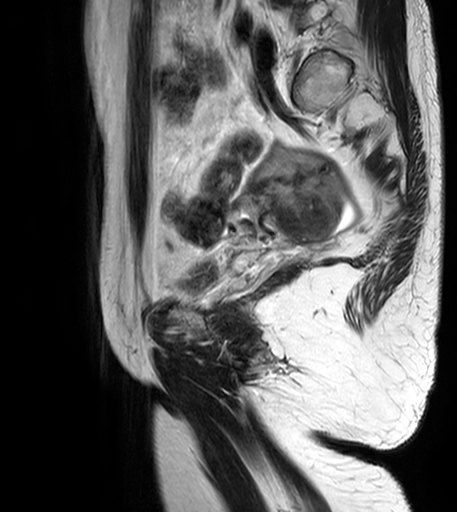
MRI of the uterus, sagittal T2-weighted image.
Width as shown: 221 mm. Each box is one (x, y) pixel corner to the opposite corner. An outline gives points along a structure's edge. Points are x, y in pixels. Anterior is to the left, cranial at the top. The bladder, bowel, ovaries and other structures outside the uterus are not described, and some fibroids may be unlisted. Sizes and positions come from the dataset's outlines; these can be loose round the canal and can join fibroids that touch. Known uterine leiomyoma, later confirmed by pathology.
Findings: The plane lies through the lateral part of the uterus, away from the endometrium. A 3.5 x 2.6 cm myoma is seen. This slice cuts it off-center. It is hypointense to the myometrium on T2.
On this image:
- Whole uterus: outline 273,141 289,151 328,156 342,175 338,220 319,239 301,243 282,234 249,191 249,175 267,156
- Myoma: outline 310,193 314,193 324,203 332,216 333,224 322,237 315,237 306,231 305,238 297,242 282,234 275,225 275,216 268,209 266,199 270,194 278,194 302,225 303,222 295,210 296,198
Impression: Uterine myoma, 3.5 x 2.6 cm in this plane.